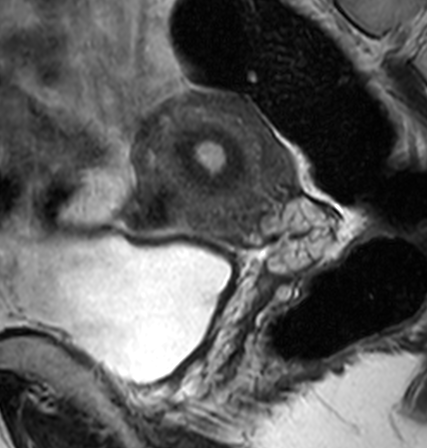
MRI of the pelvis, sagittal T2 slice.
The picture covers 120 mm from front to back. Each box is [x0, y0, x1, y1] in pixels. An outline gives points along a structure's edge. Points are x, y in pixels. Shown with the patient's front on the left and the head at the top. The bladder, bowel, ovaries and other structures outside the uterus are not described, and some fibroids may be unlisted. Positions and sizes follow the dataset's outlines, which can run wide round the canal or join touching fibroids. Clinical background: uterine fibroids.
Findings: Level: through the endometrial canal. A 14 x 11 mm fibroid is seen in the anterior uterine body. It is larger on neighboring slices. It is hypointense to the myometrium on T2.
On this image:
- Whole uterus: outline 198,97 229,99 248,111 288,148 297,181 245,233 138,229 126,221 126,205 143,190 135,143 171,102
- Endometrial canal: box [193, 141, 225, 175]
- Fibroid: outline 140,193 147,193 164,202 171,214 169,224 157,229 138,229 126,221 126,205
Impression: Uterine fibroid, 14 x 11 mm in this plane.